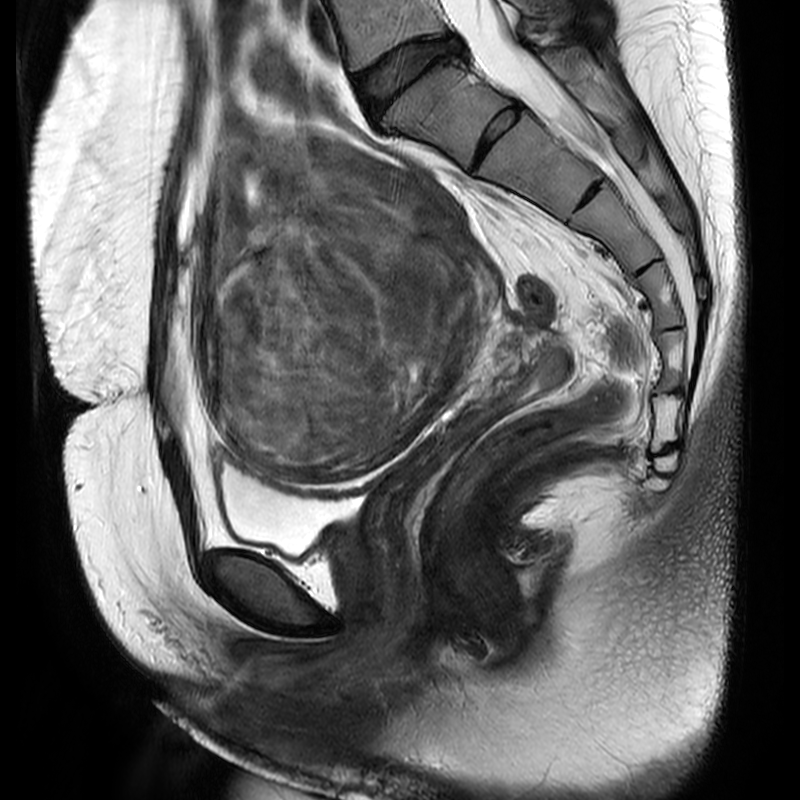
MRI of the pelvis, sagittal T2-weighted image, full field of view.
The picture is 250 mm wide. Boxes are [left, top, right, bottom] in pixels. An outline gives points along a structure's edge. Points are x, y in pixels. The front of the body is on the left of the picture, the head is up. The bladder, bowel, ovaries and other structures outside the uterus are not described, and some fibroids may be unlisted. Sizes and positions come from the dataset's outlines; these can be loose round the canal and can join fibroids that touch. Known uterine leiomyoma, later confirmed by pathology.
The plane lies through the endometrial canal. An 88 x 77 mm fibroid is seen in the anterior uterine body. It is T2 isointense to the myometrium.
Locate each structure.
The uterus occupies outline 237,112 332,130 410,170 465,225 499,285 496,327 466,390 406,450 352,480 294,484 266,475 225,441 202,399 189,349 189,232 204,198 212,144.
The endometrial canal is seen at box [244, 168, 260, 210].
The fibroid is seen at outline 336,189 398,212 446,252 462,287 463,332 408,418 386,437 339,456 271,460 218,402 208,372 208,325 226,281 274,213.